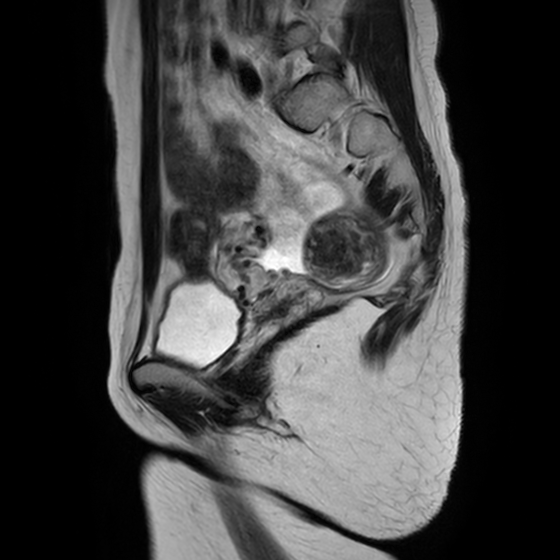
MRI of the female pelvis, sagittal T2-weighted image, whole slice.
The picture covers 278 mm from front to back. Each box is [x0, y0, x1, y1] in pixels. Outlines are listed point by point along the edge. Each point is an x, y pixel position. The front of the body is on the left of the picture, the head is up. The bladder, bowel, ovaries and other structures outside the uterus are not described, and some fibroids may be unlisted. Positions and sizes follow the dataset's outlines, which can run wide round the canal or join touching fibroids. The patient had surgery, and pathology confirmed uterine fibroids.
Level: through fibroid tissue at the edge of the uterus. There is a 43 x 40 mm fibroid. It is heterogeneous on T2, with areas of lower and higher signal.